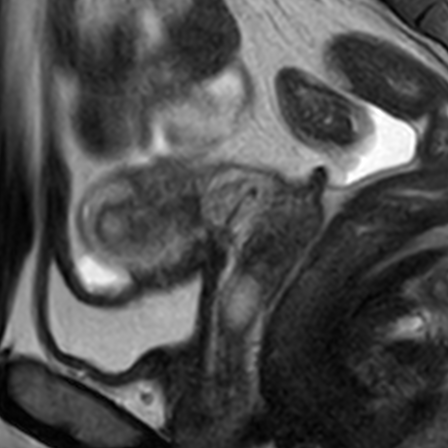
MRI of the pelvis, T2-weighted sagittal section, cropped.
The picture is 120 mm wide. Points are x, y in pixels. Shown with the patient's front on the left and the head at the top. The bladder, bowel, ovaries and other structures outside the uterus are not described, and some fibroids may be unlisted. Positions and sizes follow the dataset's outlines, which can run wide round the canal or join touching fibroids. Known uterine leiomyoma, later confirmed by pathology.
Findings: Level: through the edge of the endometrial canal. An intramural fibroid measures 6 x 5 mm. A 1.6 cm nabothian cyst is seen.
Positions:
- Cervical stroma: (274, 215)
- Endometrial canal: (113, 224)
- Fibroid: (189, 206)
- Nabothian cyst: (243, 299)
Impression: Intramural uterine fibroid, 6 x 5 mm in this plane.